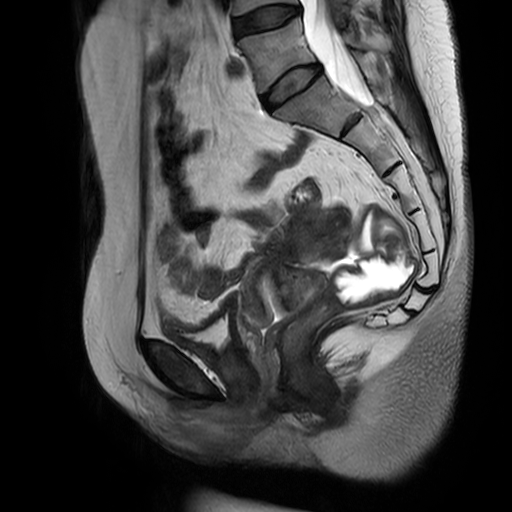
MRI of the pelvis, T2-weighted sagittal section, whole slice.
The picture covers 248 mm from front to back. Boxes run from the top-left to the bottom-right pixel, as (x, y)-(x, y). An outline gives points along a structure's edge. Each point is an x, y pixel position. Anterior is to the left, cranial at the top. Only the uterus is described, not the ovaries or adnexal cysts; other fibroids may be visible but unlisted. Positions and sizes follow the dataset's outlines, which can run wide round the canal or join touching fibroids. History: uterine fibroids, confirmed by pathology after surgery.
The slice passes through the endocervical canal, with the endometrium out of plane. There is an 8 x 7 mm intramural fibroid.
The uterus with any fibroids is seen at outline (332, 209) (346, 209) (351, 215) (346, 254) (332, 263) (291, 263) (286, 271) (298, 306) (266, 327) (256, 326) (243, 313) (240, 288) (269, 235) (290, 214).
The endocervical canal is seen at outline (267, 271) (274, 282) (275, 293) (285, 310) (283, 315) (276, 317) (270, 317) (266, 312) (260, 292) (261, 277).
The fibroid is seen at box (334, 214)-(346, 228).